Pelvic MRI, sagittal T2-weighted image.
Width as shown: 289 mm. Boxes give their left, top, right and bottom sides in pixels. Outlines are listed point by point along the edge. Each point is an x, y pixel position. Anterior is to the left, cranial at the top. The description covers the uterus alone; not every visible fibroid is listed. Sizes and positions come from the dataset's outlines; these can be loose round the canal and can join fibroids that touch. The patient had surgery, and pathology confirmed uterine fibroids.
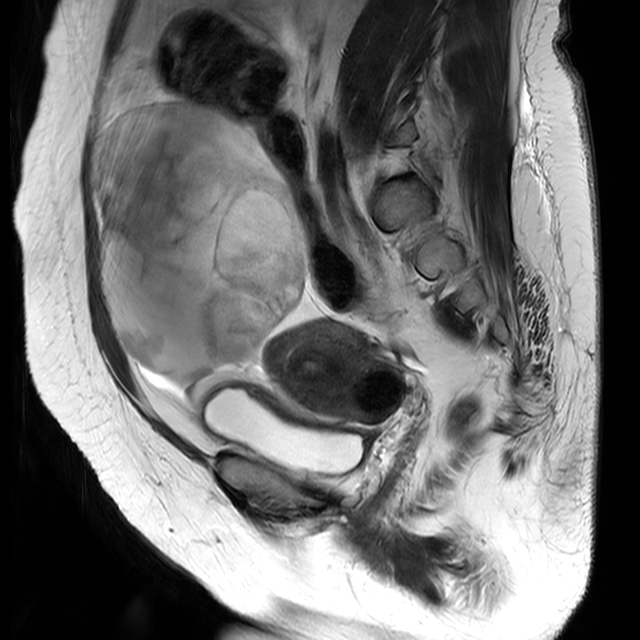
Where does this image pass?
This image runs through the edge of the endometrial canal.
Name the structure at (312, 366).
Endometrial canal.
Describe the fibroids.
There is a 24 x 18 mm intramural/subserosal leiomyoma at (380, 390). It lies mostly within the myometrium and has a subserosal part. On T2 it is hypointense relative to the myometrium.
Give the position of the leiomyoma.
Box left=353, top=371, right=405, bottom=409.